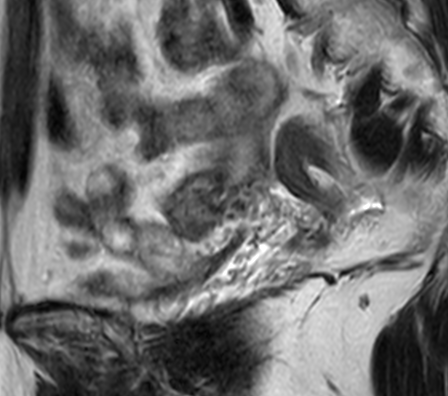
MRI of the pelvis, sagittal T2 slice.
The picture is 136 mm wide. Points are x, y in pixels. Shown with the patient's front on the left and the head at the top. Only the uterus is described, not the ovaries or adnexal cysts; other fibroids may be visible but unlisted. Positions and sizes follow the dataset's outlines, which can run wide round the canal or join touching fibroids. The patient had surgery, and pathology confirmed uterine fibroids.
The slice passes through the lateral part of the uterus.
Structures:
- Myometrium: (202, 202)